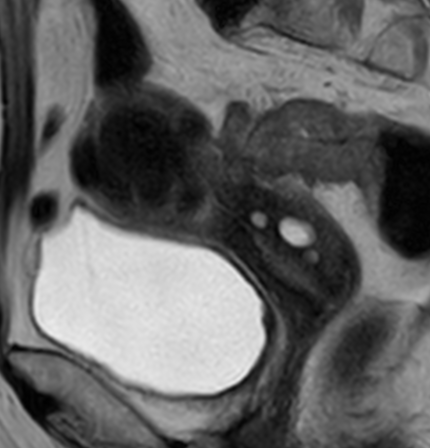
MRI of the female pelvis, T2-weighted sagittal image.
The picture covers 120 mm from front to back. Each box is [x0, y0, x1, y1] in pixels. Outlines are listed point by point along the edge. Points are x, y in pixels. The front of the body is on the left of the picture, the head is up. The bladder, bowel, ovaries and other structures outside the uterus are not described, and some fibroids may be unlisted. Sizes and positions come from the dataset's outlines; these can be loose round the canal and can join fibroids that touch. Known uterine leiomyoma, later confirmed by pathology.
Findings: The plane lies along the endocervical canal and up the endometrial canal. The uterus is 89 x 39 mm on this image, fibroids included. Three fibroids are recorded on this image. Fibroid 1: 33 x 29 mm, intramural/subserosal, T2 hypointense to the myometrium. Fibroid 2: 10 x 7 mm. Fibroid 3: 9 x 8 mm, intramural/subserosal. Fibroid 1 bulges the serosal contour. There are nabothian cysts, up to 11 mm.
Positions:
- Whole uterus: outline 127,82 180,96 228,155 312,196 344,239 344,292 321,312 299,312 226,244 118,216 79,185 72,150 82,114 98,89
- Endometrial and endocervical canal: outline 239,219 250,230 264,237 278,253 296,260 308,271 326,292 328,299 324,301 276,274 267,266 253,233
- Endometrial canal: outline 216,201 217,201 217,203 219,205 221,205 226,210 228,210 232,214 233,214 235,216 233,216 228,210 226,210 221,207 219,207 216,203
- Fibroid 1: outline 120,107 161,112 184,152 185,177 155,207 123,207 72,175 73,146 89,136 96,150 102,120
- Fibroid 2: box [178, 185, 204, 214]
- Fibroid 3: box [181, 112, 205, 140]
- Nabothian cyst 1: box [279, 215, 314, 245]
- Nabothian cyst 2: box [251, 210, 268, 227]
- Nabothian cyst 3: box [302, 249, 318, 262]
Impression: Uterine fibroids; the largest on this image measures 33 x 29 mm.